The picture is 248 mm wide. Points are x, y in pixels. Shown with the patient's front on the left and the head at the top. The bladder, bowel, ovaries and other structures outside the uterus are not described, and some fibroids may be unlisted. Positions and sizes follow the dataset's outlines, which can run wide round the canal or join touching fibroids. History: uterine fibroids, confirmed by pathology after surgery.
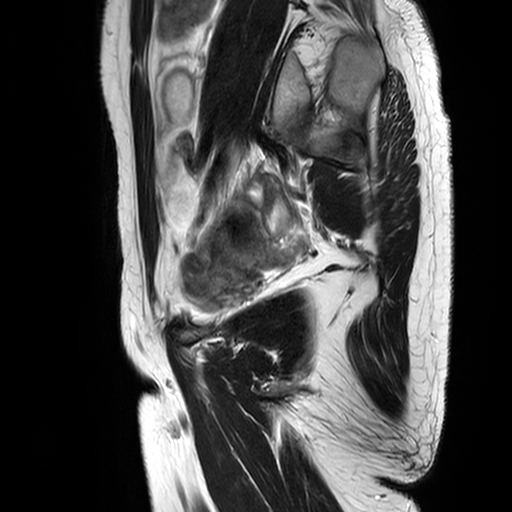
Pelvic MRI, sagittal T2 slice, full field of view.
Level: through the lateral part of the uterus, away from the endometrium. Two myomas are recorded on this image. Myoma 1 at (241, 228): 1.6 x 1.4 cm, T2 hypointense to the myometrium. Myoma 2 at (190, 263): 1.3 x 1.0 cm, intramural/subserosal. This slice cuts myoma 1 off-center.